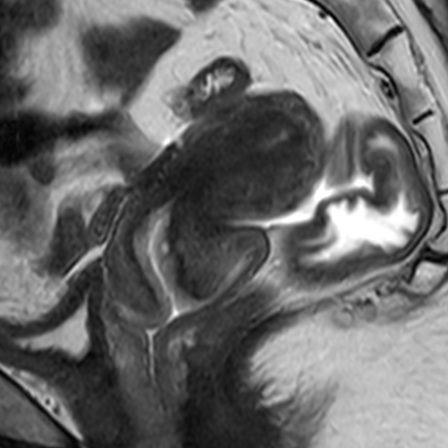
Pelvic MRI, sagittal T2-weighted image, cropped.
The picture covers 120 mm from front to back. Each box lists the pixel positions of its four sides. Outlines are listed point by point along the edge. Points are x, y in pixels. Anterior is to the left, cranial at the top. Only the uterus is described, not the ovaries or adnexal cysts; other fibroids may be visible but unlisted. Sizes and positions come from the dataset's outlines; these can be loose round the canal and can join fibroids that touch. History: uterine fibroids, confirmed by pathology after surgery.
Findings: Level: through the endocervical canal and the edge of the endometrial canal. At least two fibroids are seen. Fibroid 1: 5 x 4 mm. Fibroid 2: 3 x 3 mm, at the anterior fundus. Fibroid 1 is larger on neighboring slices. There is a nabothian cyst of 3 mm.
On this image:
- Uterus: outline (289, 93) (324, 134) (313, 188) (291, 210) (210, 230) (205, 241) (219, 257) (221, 280) (208, 297) (154, 326) (123, 320) (103, 255) (140, 174) (206, 109)
- Endocervical canal: outline (181, 190) (168, 208) (165, 232) (174, 259) (174, 279) (181, 291) (196, 302) (161, 317) (158, 298) (136, 255) (134, 237) (141, 223)
- Endometrial canal: outline (282, 129) (288, 129) (286, 138) (268, 147) (261, 147) (266, 138) (275, 136)
- Fibroid 1: box left=289, top=134, right=306, bottom=145
- Fibroid 2: box left=269, top=110, right=277, bottom=120
- Nabothian cyst: box left=159, top=242, right=167, bottom=252
Impression: Uterine fibroids; the largest on this image measures 5 x 4 mm.